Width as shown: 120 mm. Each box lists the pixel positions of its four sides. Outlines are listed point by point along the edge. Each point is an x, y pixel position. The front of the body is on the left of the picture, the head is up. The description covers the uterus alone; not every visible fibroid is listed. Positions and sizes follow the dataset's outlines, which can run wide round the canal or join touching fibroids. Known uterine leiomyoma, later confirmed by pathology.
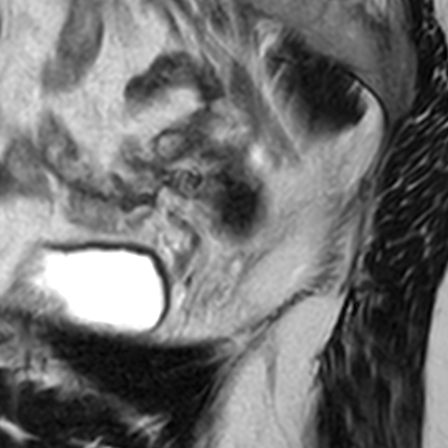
Pelvic MRI, sagittal T2 slice, cropped.
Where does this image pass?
The plane lies through a fibroid, away from the endometrium.
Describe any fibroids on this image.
There is a 14 x 11 mm fibroid at (237, 204). It is larger on neighboring slices. It is hypointense to the myometrium on T2.
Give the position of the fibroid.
Box left=215, top=183, right=256, bottom=234.